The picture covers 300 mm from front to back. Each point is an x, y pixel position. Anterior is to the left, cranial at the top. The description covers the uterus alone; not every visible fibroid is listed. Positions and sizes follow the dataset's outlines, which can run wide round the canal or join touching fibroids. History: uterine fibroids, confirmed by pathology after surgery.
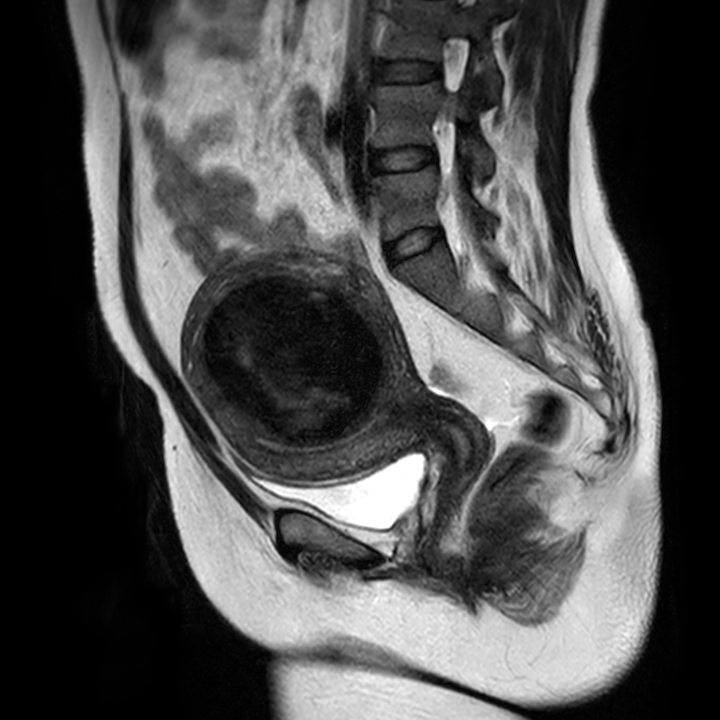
Pelvic MRI, T2-weighted sagittal section.
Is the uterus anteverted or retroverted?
The uterus is anteverted.
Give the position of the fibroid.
(306, 365).
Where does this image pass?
Level: along the endocervical canal and up the endometrial canal.
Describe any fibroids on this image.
A fibroid in the posterior uterine body measures 83 x 68 mm. On T2 it is hypointense relative to the myometrium.